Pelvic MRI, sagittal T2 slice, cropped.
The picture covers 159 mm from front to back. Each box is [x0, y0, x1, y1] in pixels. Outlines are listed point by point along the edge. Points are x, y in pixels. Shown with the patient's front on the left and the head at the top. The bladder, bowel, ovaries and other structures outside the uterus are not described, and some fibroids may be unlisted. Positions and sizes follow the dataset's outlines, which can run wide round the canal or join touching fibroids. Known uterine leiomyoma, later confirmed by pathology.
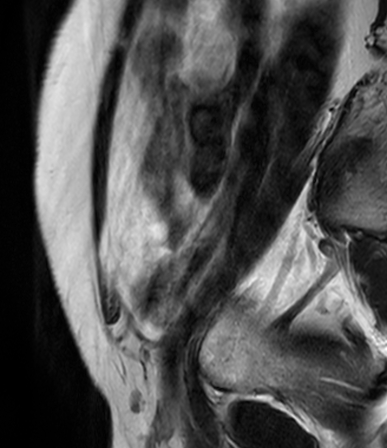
Level: through the lateral part of the uterus.
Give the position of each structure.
Whole uterus: outline 210,243 229,253 234,273 229,293 201,315 181,323 157,323 145,317 136,305 135,284 139,274 177,251.